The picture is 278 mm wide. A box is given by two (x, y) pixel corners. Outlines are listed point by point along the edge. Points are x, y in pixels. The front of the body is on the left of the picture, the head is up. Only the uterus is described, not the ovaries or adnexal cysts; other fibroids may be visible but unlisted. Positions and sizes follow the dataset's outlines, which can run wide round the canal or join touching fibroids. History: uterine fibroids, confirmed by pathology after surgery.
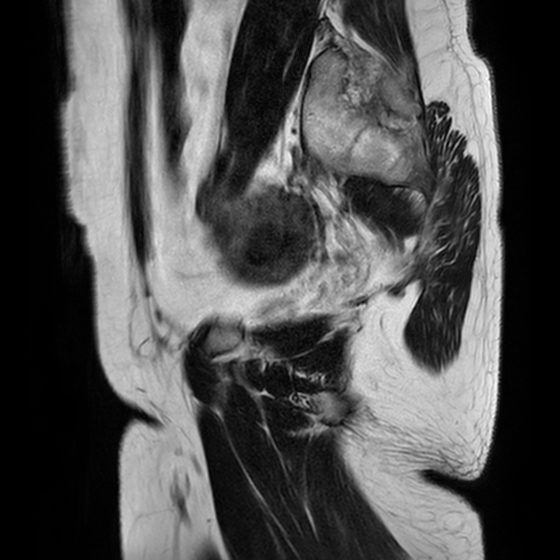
MRI of the uterus, T2-weighted sagittal image, whole slice.
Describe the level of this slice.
Level: through the lateral part of the uterus.
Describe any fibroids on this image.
A myoma at (264, 243) measures 2.6 x 1.9 cm. This slice cuts it off-center. It is T2 hypointense to the myometrium.
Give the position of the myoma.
Box (242, 225)-(288, 265).